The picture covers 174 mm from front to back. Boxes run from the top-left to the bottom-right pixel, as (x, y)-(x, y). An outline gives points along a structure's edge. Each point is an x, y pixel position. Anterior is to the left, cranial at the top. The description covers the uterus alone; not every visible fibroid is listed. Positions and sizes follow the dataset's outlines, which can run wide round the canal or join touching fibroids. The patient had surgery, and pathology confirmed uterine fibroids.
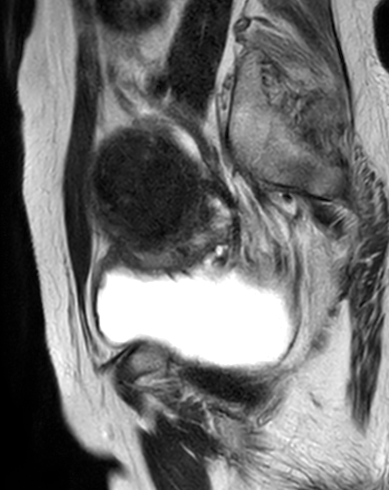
MRI of the pelvis, T2-weighted sagittal section, cropped.
The slice passes through the lateral part of the uterus. A 49 x 38 mm leiomyoma is seen. It is larger on neighboring slices. It is T2 hypointense to the myometrium.
Uterus with any fibroids: outline (143, 113) (156, 113) (172, 126) (175, 137) (202, 167) (209, 203) (216, 209) (209, 227) (191, 243) (160, 256) (133, 255) (102, 230) (85, 190) (101, 139).
The leiomyoma occupies outline (129, 139) (154, 145) (184, 176) (190, 203) (171, 236) (137, 235) (110, 213) (110, 203) (97, 185) (107, 148).